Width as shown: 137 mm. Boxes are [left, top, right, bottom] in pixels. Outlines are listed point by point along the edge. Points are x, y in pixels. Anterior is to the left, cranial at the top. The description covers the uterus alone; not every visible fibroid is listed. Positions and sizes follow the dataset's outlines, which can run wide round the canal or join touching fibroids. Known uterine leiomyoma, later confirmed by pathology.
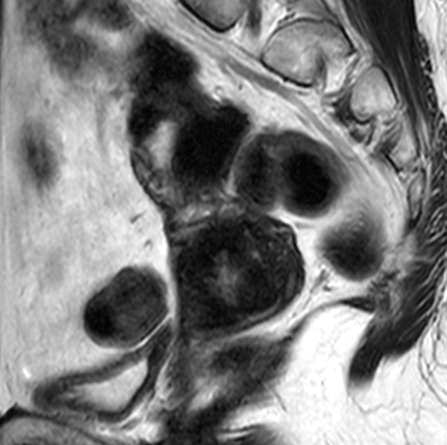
MRI of the pelvis, sagittal T2 slice.
Level: through the cervix.
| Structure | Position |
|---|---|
| cervix | box [170, 216, 300, 333] |
| endocervical canal | box [206, 252, 240, 305] |